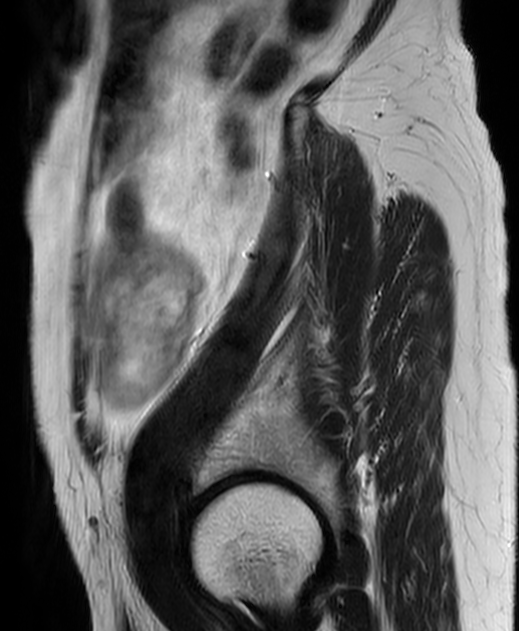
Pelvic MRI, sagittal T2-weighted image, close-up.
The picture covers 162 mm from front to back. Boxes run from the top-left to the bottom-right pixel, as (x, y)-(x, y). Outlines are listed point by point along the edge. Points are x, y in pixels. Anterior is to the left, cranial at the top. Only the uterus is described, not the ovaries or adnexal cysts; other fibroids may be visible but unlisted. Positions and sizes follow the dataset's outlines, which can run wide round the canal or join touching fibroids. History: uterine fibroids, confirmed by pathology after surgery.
The slice passes through fibroid tissue at the edge of the uterus. A myoma measures 61 x 37 mm. This slice cuts it off-center.